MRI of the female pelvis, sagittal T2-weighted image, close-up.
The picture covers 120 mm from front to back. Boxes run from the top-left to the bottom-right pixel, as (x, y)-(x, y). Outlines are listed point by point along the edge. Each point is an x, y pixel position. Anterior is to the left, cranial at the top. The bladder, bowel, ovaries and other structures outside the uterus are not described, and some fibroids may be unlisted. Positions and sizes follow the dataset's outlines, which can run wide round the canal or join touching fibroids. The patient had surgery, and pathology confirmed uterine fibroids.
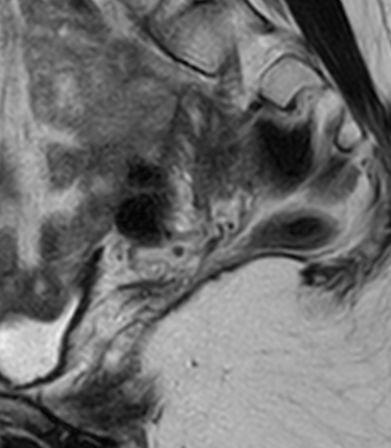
The plane lies through the lateral part of the uterus. Two fibroids are recorded on this image. Fibroid 1: 1.7 x 1.6 cm. Fibroid 2: 1.2 x 0.7 cm, subserosal. Both are T2 hypointense to the myometrium. This slice cuts fibroid 1 off-center.
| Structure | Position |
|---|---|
| uterus | box (115, 87)-(255, 252) |
| fibroid 1 | box (115, 193)-(162, 245) |
| fibroid 2 | box (130, 165)-(167, 187) |